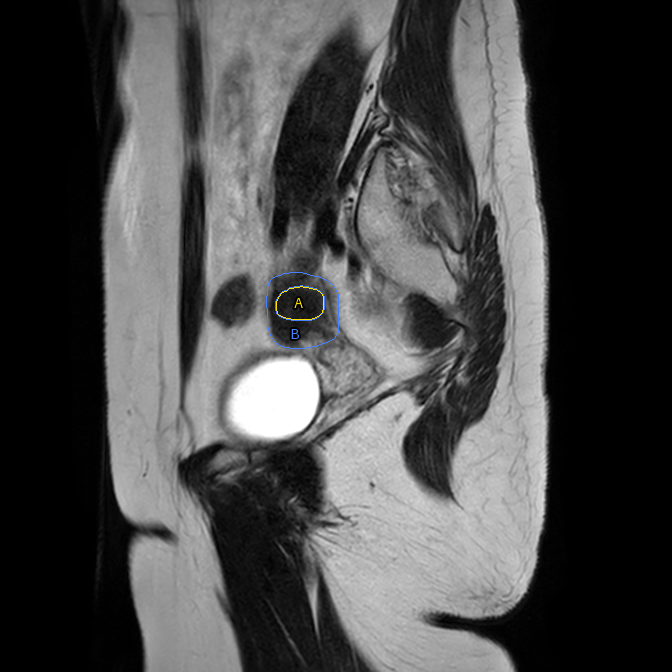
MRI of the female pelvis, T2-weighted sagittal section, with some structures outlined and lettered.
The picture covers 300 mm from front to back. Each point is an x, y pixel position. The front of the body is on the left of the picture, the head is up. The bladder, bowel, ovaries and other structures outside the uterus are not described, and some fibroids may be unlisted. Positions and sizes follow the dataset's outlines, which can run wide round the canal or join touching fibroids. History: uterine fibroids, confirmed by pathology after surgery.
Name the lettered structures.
A: fibroid
B: myometrium
This image runs through the lateral part of the uterus, away from the endometrium. A 2.2 x 1.7 cm fibroid is seen at (299, 303). On T2 it is hypointense relative to the myometrium.